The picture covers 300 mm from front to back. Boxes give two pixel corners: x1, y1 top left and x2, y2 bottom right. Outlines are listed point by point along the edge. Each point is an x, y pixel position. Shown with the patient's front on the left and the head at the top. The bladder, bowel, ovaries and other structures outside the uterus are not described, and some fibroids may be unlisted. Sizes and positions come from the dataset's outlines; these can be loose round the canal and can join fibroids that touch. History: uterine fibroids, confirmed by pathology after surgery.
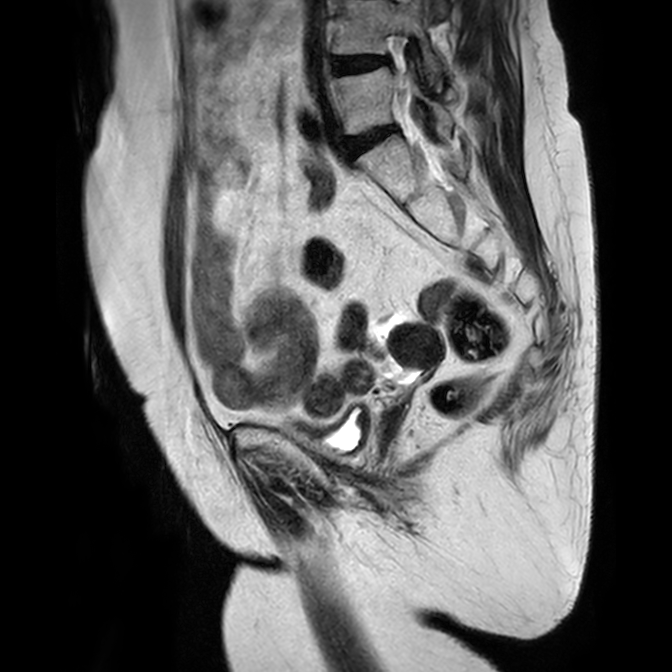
Pelvic MRI, sagittal T2 slice, whole slice.
The slice passes through a fibroid, away from the endometrium. There is a 29 x 24 mm leiomyoma at (413, 346). It is T2 hypointense to the myometrium.